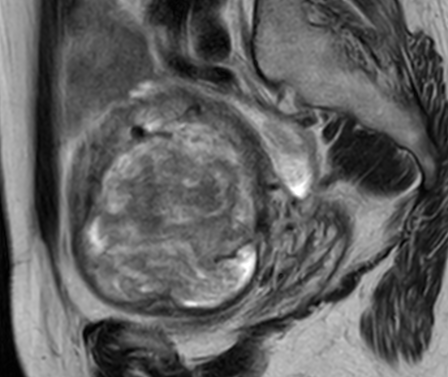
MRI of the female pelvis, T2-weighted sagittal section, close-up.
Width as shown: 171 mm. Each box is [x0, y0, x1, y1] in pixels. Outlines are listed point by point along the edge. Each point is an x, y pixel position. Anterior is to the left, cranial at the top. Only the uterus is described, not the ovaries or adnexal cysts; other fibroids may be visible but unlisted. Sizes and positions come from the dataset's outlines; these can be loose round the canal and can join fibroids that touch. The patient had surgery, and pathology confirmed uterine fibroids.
The slice passes through the lateral part of the uterus. There is a 78 x 70 mm fibroid. It is of intermediate signal on T2.